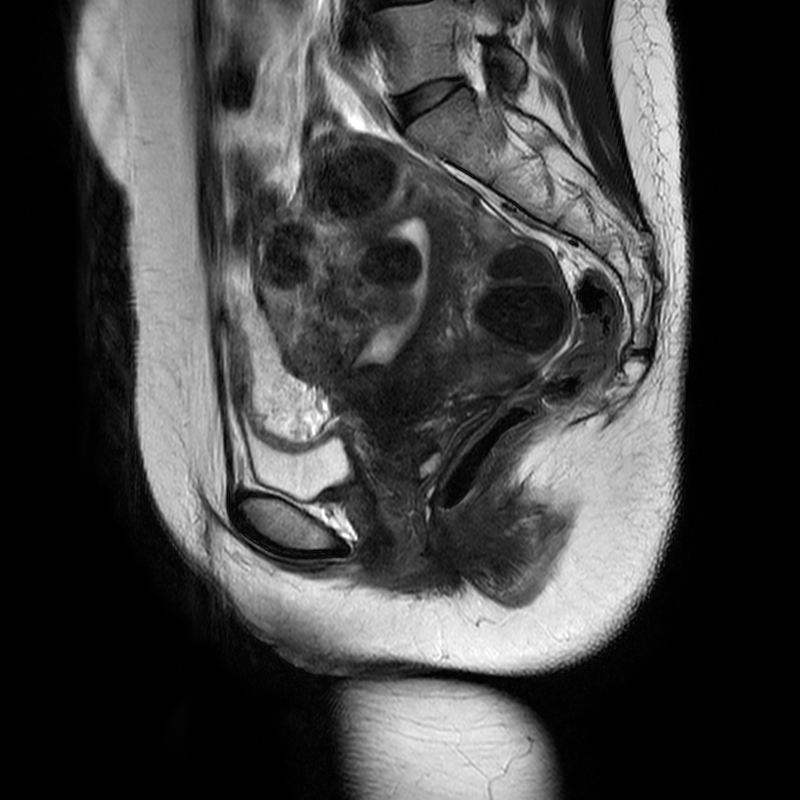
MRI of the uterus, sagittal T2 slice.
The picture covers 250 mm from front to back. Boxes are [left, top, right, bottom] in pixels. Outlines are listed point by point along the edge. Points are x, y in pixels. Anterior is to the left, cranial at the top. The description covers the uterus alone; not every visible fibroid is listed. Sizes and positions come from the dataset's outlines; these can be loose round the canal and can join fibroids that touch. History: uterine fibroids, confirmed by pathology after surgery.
The plane lies through the body of the uterus and its endometrium. At least five leiomyomas are seen. Leiomyoma 1: 36 x 27 mm, submucosal. Leiomyoma 2: 29 x 22 mm, intramural, at the anterior fundus, T2 hypointense to the myometrium. Leiomyoma 3: 28 x 21 mm, intramural, in the posterior uterine body, T2 hypointense to the myometrium. Leiomyoma 4: 22 x 18 mm, intramural, in the anterior body, T2 hypointense to the myometrium. Leiomyoma 5: 21 x 11 mm, intramural, in the posterior body just below the fundus, T2 hypointense to the myometrium. There is a nabothian cyst of 10 mm.
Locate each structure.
The uterus with any fibroids occupies box [249, 131, 570, 480].
The endometrium occupies outline 416,215 427,220 430,237 425,299 418,328 405,340 386,365 370,362 349,369 357,361 363,346 377,327 394,325 404,320 413,307 413,297 405,290 420,275 423,258 414,242 390,233 398,223.
Leiomyoma 1 occupies box [316, 236, 422, 326].
Leiomyoma 2 is seen at box [302, 148, 395, 218].
Leiomyoma 3: box [476, 285, 562, 355].
Leiomyoma 4 occupies box [260, 222, 315, 287].
Leiomyoma 5 lies at box [489, 246, 554, 282].
The nabothian cyst lies at box [421, 453, 440, 478].